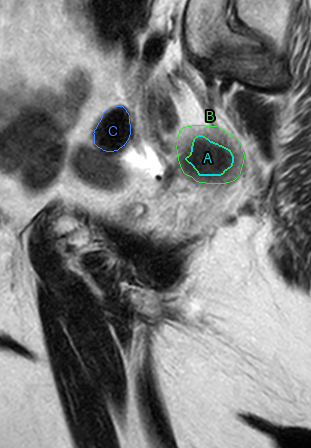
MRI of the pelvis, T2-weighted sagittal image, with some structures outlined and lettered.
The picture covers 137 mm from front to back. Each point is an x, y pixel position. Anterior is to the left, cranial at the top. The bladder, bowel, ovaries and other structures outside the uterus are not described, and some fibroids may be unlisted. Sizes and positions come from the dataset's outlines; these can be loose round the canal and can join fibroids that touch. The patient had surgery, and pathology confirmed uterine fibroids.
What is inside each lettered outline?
A: fibroid 2
B: myometrium
C: fibroid 1
The slice passes through the lateral part of the uterus. Two fibroids are recorded on this image. Fibroid 1 at (112, 132): 21 x 16 mm. Fibroid 2 at (208, 158): 21 x 17 mm, intramural. Both are T2 hypointense to the myometrium. Fibroid 1 is larger on neighboring slices.